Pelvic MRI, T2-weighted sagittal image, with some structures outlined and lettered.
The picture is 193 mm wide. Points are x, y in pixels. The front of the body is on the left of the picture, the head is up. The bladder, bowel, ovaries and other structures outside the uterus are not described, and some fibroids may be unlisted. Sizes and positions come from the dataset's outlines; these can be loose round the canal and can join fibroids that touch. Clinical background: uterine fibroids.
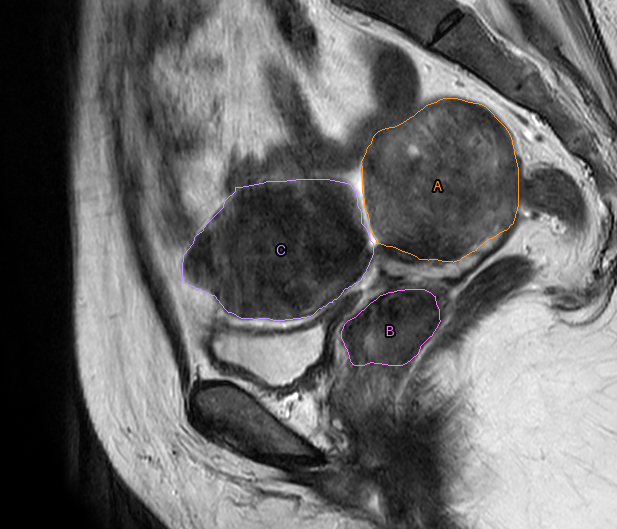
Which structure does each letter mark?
A: myometrium
B: myometrium
C: fibroid
Level: through the lateral part of the uterus, away from the endometrium. A subserosal fibroid measures 62 x 47 mm. It is mostly exophytic. On T2 it is hypointense relative to the myometrium.